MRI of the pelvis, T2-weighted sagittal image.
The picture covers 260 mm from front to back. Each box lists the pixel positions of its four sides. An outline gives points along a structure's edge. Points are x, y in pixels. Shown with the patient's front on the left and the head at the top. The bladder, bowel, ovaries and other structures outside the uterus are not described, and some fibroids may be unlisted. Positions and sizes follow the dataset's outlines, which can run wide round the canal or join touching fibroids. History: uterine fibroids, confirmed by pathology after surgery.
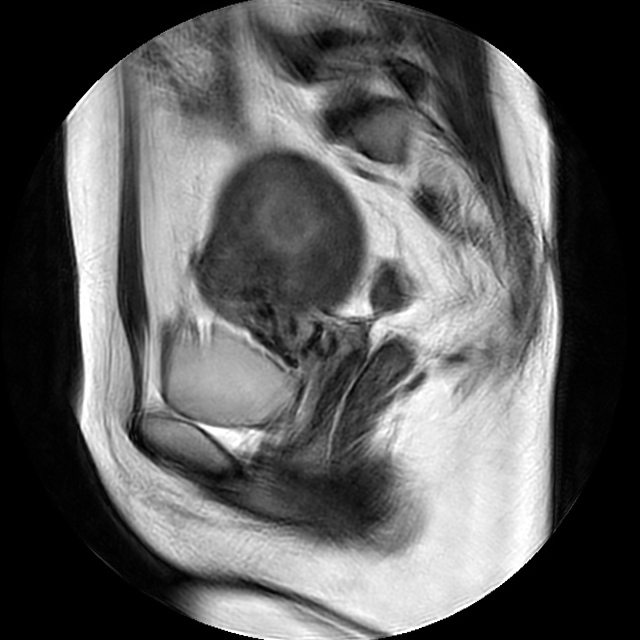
Findings: This image runs through the lateral part of the uterus. A myoma measures 27 x 24 mm. This slice cuts it off-center. It has intermediate T2 signal.
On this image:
- Whole uterus: box left=190, top=152, right=362, bottom=325
- Myoma: box left=258, top=186, right=317, bottom=250
Impression: Uterine myoma, 27 x 24 mm in this plane.